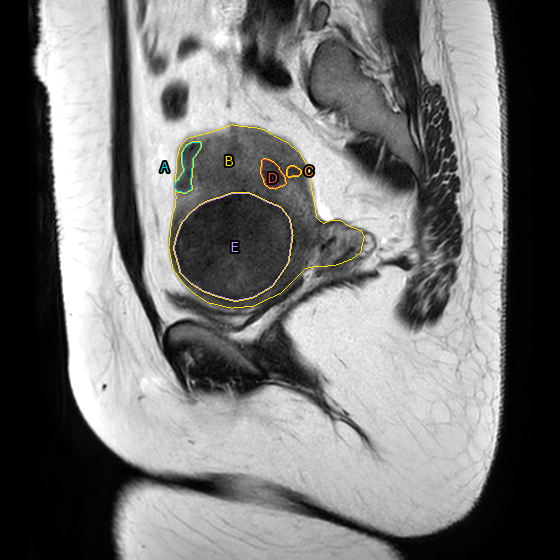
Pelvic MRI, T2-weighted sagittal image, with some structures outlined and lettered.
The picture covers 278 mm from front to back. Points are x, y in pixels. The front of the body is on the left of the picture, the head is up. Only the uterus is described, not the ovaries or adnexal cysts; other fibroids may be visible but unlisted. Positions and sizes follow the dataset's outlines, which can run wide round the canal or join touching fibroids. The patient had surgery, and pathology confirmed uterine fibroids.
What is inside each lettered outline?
A: leiomyoma 2
B: myometrium
C: leiomyoma 4
D: leiomyoma 3
E: leiomyoma 1
The slice passes through the lateral part of the uterus. This slice shows at least four leiomyomas. Leiomyoma 1 at (235, 247): 61 x 53 mm, T2 hypointense to the myometrium. Leiomyoma 2 at (183, 185): 27 x 12 mm, intramural/subserosal, T2 hypointense to the myometrium. Leiomyoma 3 at (273, 178): 17 x 11 mm, intramural, T2 hypointense to the myometrium. Leiomyoma 4 at (292, 170): 7 x 6 mm, intramural.